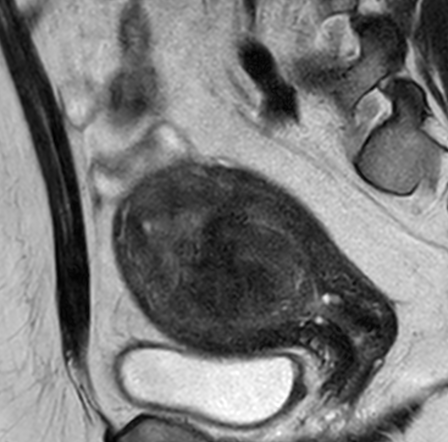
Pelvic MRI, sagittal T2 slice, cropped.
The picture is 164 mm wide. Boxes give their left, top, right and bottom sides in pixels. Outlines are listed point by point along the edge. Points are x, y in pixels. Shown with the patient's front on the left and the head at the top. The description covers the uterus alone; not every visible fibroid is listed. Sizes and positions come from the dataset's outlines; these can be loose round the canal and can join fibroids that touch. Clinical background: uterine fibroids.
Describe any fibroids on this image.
A fibroid measures 6.7 x 4.2 cm. It has heterogeneous T2 signal.
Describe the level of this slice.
The slice passes through the endocervical canal and the edge of the endometrial canal.
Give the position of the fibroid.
Box left=149, top=207, right=313, bottom=327.